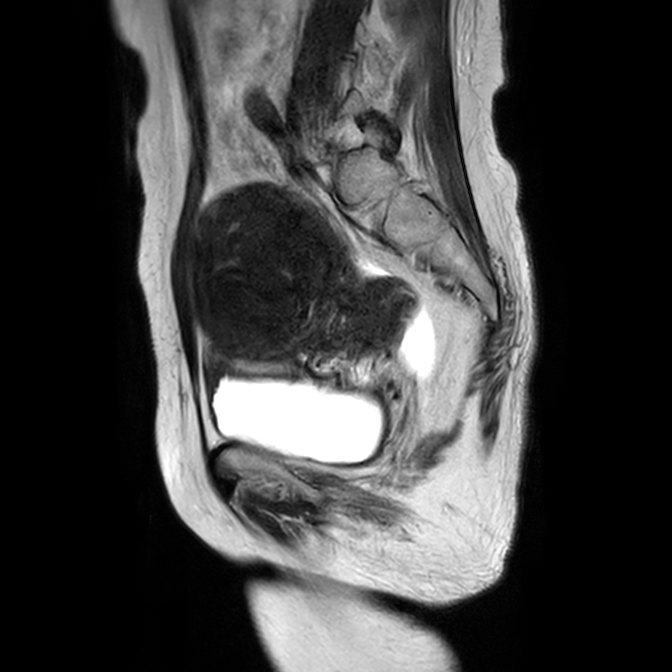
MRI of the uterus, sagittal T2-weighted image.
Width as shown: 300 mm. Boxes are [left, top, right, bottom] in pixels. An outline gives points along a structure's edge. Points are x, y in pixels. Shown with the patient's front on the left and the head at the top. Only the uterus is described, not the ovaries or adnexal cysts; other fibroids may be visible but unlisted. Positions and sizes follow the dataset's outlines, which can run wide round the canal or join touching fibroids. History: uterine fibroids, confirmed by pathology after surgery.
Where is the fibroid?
Box [194, 182, 335, 356].
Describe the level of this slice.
The plane lies through the lateral part of the uterus, away from the endometrium.
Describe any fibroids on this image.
A fibroid measures 79 x 63 mm. It is T2 hypointense to the myometrium.